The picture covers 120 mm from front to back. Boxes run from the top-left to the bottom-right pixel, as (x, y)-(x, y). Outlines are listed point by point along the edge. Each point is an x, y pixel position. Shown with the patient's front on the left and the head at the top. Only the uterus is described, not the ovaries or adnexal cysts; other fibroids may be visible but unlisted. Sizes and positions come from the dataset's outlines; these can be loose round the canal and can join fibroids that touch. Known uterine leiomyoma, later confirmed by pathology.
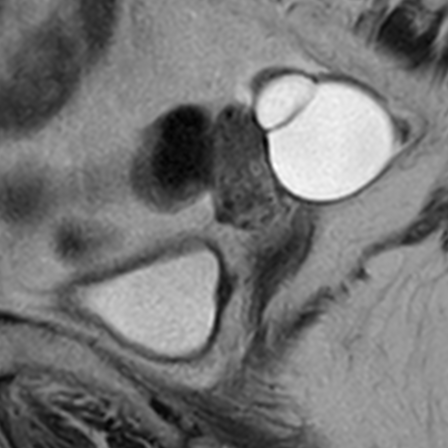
MRI of the female pelvis, T2-weighted sagittal section, magnified view.
Level: through the lateral part of the uterus, away from the endometrium.
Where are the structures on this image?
The uterus with any fibroids lies at box (211, 102)-(290, 230).